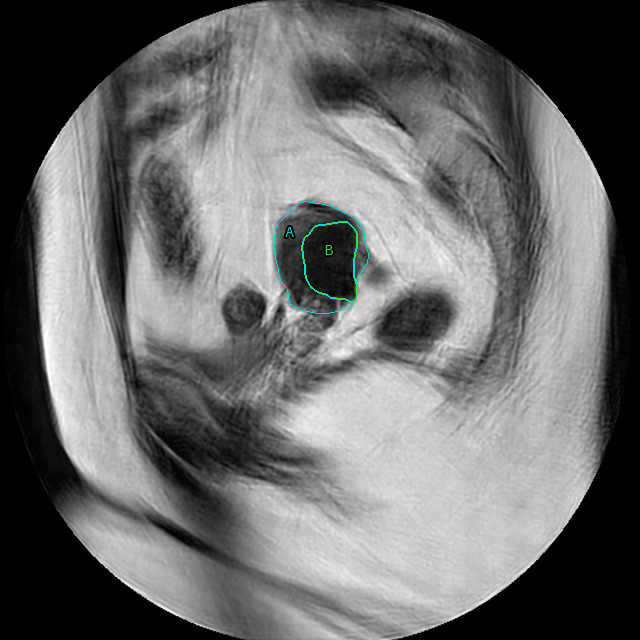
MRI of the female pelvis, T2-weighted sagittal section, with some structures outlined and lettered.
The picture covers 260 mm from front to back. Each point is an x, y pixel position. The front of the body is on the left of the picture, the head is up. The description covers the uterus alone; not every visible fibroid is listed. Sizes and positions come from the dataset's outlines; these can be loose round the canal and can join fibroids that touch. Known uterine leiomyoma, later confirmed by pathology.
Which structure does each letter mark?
A: myometrium
B: fibroid
The plane lies through the lateral part of the uterus, away from the endometrium. An intramural fibroid measures 3.5 x 2.7 cm. It is hypointense to the myometrium on T2.